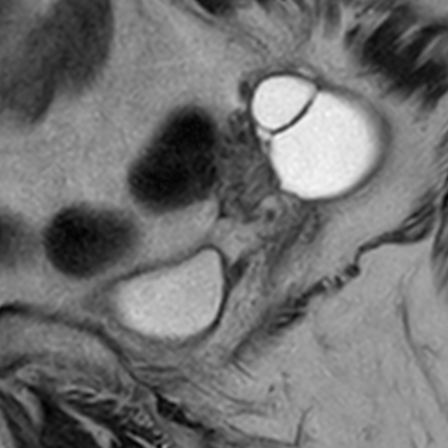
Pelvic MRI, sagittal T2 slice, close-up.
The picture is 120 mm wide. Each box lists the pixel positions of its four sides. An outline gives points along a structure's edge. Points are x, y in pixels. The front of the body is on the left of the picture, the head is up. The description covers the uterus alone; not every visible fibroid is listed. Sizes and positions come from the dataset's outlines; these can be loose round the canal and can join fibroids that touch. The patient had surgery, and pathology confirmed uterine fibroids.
Level: through the lateral part of the uterus, away from the endometrium.
The uterus with any fibroids is seen at outline (234, 108) (245, 115) (274, 174) (276, 187) (263, 199) (260, 215) (252, 223) (217, 215) (215, 136) (221, 121).